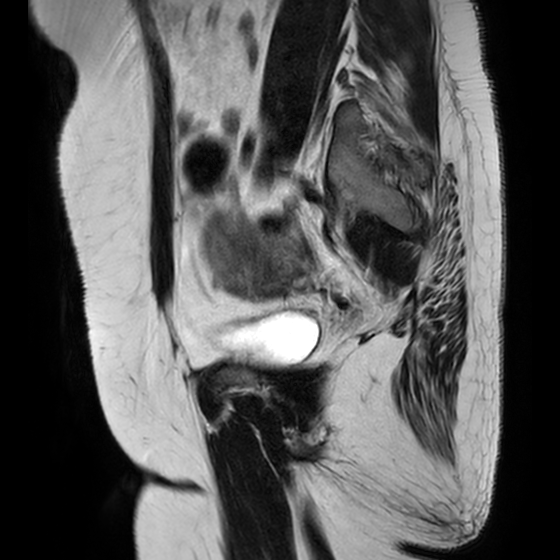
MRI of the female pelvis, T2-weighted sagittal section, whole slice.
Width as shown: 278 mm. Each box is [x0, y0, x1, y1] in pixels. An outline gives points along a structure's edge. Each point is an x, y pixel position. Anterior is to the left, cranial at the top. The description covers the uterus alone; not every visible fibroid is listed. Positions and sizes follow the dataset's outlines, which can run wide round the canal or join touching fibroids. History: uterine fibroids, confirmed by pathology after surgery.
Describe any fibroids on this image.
An intramural myoma at (270, 225) measures 17 x 14 mm. On T2 it is hypointense relative to the myometrium.
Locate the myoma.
Box [257, 214, 290, 237].
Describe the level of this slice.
Level: through the lateral part of the uterus.